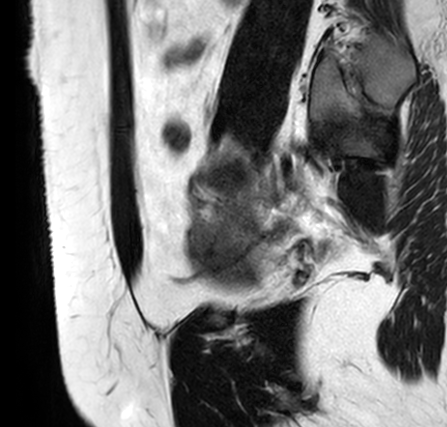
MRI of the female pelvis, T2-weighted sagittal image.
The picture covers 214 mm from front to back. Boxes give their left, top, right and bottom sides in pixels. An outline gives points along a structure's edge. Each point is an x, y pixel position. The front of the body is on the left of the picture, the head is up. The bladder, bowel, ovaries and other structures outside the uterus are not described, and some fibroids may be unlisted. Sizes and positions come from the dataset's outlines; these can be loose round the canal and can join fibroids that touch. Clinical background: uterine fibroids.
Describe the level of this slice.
Level: through the lateral part of the uterus, away from the endometrium.
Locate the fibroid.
Box left=208, top=160, right=246, bottom=197.
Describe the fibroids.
There is a 20 x 17 mm fibroid at (229, 179). This slice cuts it off-center. It is T2 hypointense to the myometrium.